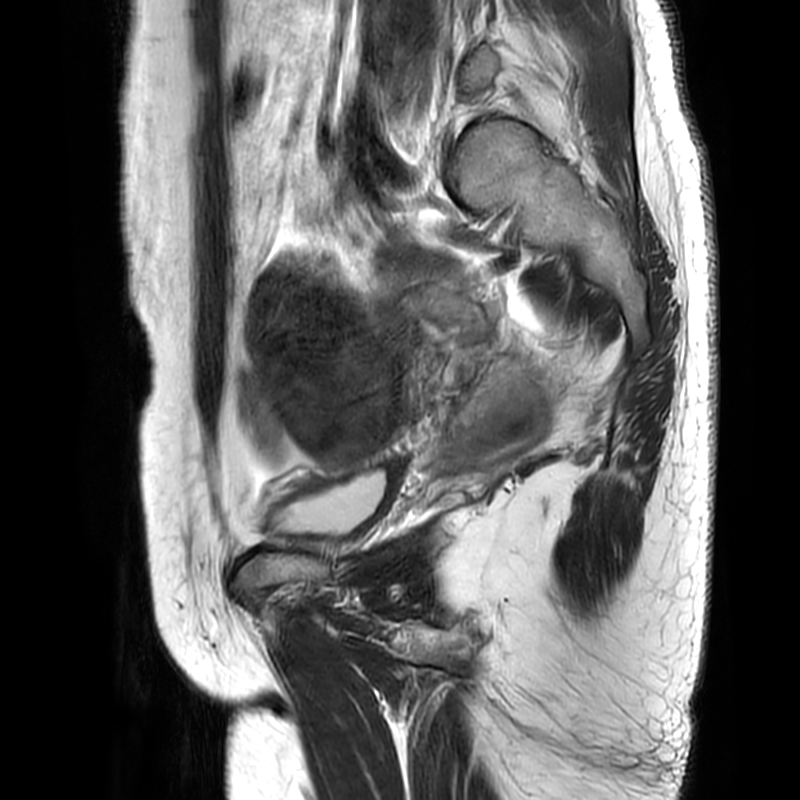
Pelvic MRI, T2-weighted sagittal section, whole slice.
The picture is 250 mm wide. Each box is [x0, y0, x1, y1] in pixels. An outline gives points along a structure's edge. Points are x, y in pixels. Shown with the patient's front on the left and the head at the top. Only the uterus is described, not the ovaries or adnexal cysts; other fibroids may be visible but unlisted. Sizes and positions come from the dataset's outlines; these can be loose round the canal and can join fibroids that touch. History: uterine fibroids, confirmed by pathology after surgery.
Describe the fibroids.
There is a 6.6 x 4.0 cm subserosal leiomyoma. More than half of it projects beyond the myometrium. It is hypointense to the myometrium on T2.
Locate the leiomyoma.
Box [246, 269, 396, 466].
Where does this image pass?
This image runs through the lateral part of the uterus, away from the endometrium.